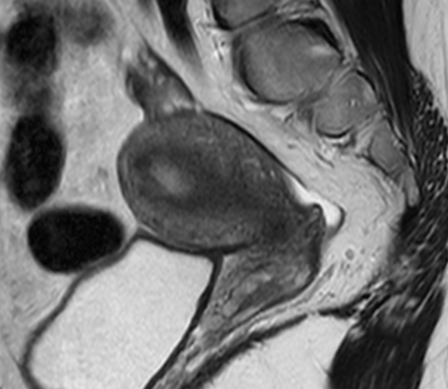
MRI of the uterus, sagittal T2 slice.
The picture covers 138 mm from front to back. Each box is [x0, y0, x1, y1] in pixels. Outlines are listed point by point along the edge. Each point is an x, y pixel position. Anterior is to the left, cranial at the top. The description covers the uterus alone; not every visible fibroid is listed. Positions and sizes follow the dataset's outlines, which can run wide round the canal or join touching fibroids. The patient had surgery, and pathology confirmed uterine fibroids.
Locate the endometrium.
Box [151, 163, 189, 194].
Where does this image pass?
Level: through the endometrial canal.